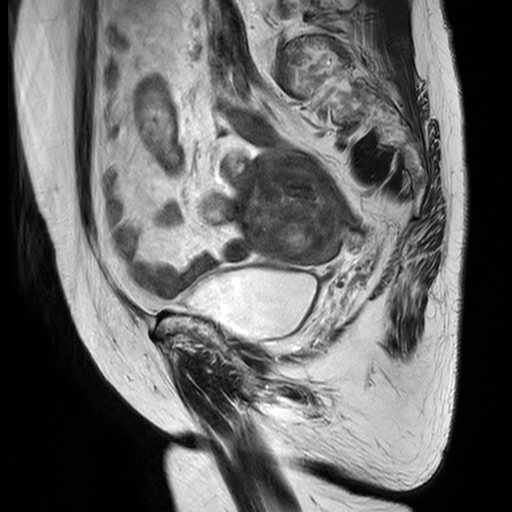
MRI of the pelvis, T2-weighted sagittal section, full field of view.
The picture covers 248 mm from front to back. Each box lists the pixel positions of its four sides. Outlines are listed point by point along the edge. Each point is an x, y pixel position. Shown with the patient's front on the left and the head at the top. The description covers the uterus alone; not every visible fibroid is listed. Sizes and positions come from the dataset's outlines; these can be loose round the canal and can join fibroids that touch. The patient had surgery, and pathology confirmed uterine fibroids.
Level: through the lateral part of the uterus. A myoma measures 4.9 x 4.7 cm. It is about isointense to the myometrium on T2.
The uterus with any fibroids lies at box left=234, top=148, right=360, bottom=264.
The myoma is seen at box left=240, top=165, right=333, bottom=260.